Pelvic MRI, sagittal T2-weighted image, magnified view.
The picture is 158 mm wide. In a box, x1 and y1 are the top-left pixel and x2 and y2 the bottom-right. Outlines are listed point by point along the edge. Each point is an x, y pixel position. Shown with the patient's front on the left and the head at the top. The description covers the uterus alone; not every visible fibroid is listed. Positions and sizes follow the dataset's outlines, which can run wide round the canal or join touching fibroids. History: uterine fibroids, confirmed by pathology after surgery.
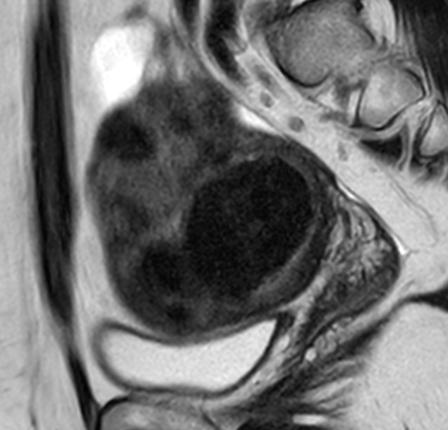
Findings: The plane lies through the lateral part of the uterus. Four fibroids are recorded on this image. Fibroid 1: 70 x 44 mm. Fibroid 2: 22 x 16 mm. Fibroid 3: 10 x 8 mm. Fibroid 4: 12 x 7 mm, intramural. All are T2 hypointense to the myometrium.
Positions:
- Whole uterus: outline 186,77 219,84 232,117 247,129 299,145 336,211 316,274 294,299 211,333 159,330 120,302 86,194 86,169 101,121 146,83
- Fibroid 1: outline 257,157 280,159 302,177 311,191 311,219 301,249 239,302 212,299 197,277 194,287 183,294 148,291 135,277 148,243 163,239 186,249 186,229 197,191 207,180
- Fibroid 2: outline 120,106 127,106 131,108 134,122 148,135 153,146 153,155 150,159 135,163 124,163 100,142 97,131 101,121
- Fibroid 3: box x1=167 y1=111 x2=193 y2=137
- Fibroid 4: box x1=199 y1=142 x2=229 y2=163
Impression: Multiple uterine fibroids, the largest 70 x 44 mm in this plane.